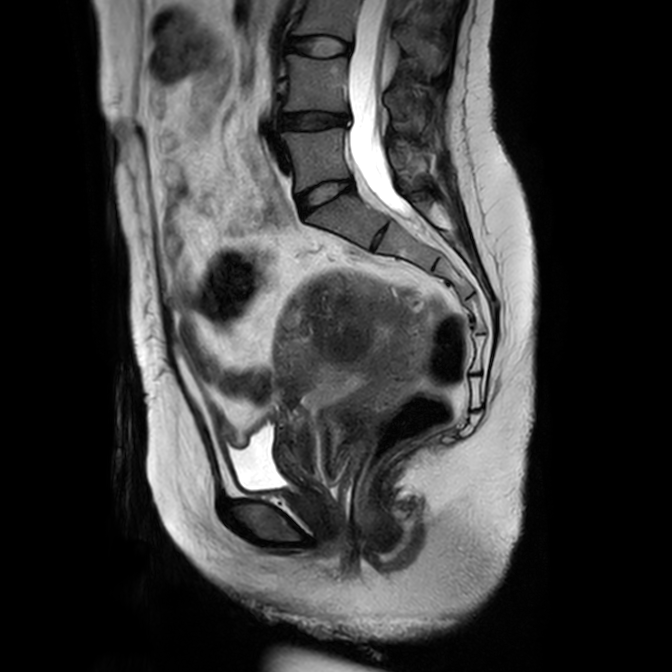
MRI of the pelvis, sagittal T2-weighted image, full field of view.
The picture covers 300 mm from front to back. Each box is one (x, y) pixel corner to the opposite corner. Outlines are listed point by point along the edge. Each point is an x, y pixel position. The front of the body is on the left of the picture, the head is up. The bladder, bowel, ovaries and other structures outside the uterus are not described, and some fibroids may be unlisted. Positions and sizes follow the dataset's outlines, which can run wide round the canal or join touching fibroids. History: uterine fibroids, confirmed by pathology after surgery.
Findings: The slice passes through the endometrial and endocervical canals. There is a 42 x 34 mm submucosal fibroid in the anterior body. It borders the endometrium but lies partly within the myometrium. This slice cuts it off-center. It is hypointense to the myometrium on T2.
Impression: Submucosal uterine fibroid, 42 x 34 mm in this plane.